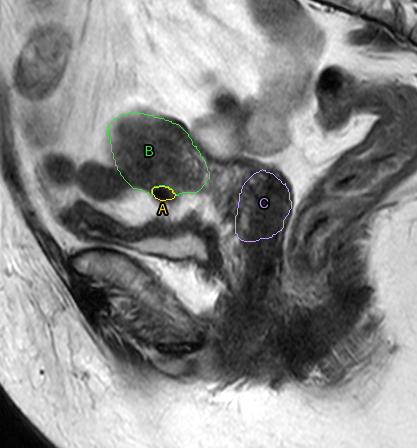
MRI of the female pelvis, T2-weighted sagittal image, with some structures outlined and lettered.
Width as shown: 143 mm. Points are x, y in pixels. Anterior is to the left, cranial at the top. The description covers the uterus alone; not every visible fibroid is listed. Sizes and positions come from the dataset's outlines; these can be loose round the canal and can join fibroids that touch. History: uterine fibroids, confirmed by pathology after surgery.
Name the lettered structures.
A: leiomyoma
B: myometrium
C: myometrium
The plane lies through the lateral part of the uterus, away from the endometrium. There is an 8 x 5 mm intramural/subserosal leiomyoma at (162, 193).